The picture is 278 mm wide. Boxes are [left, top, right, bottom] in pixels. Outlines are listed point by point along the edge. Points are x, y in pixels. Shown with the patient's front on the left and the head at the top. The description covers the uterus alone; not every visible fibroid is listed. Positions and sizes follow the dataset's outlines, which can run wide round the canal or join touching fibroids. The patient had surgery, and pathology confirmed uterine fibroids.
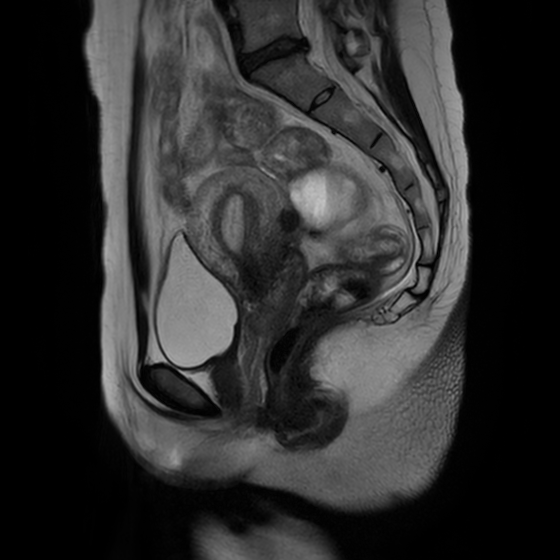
Pelvic MRI, sagittal T2-weighted image.
This image runs through the body of the uterus and its endometrium. An intramural/subserosal myoma in the posterior uterine body measures 13 x 10 mm. It bulges the serosal contour. It is hypointense to the myometrium on T2. The endometrium is about 11 mm thick on this image.
The uterus with any fibroids occupies outline 236,168 266,173 297,217 278,268 285,280 284,297 273,320 259,334 250,326 247,298 190,238 189,211 196,191 212,174.
Endometrial canal: outline 233,194 239,194 243,200 244,236 241,255 229,248 221,229 225,201.
Myoma: outline 287,207 293,208 297,217 295,228 290,232 286,232 281,227 278,220 282,210.